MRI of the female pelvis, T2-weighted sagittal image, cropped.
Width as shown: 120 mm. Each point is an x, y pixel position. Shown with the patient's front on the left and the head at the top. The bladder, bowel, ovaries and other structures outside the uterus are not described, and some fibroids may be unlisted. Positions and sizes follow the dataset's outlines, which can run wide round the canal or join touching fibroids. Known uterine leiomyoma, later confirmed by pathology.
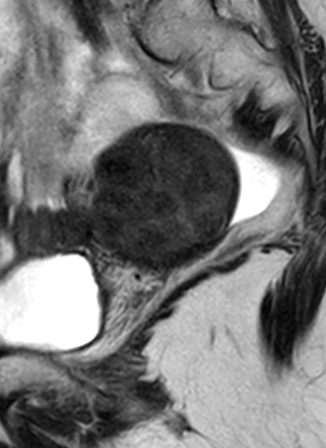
Findings: This image runs through a fibroid, away from the endometrium. A fibroid measures 57 x 54 mm.
Impression: Uterine fibroid, 57 x 54 mm in this plane.